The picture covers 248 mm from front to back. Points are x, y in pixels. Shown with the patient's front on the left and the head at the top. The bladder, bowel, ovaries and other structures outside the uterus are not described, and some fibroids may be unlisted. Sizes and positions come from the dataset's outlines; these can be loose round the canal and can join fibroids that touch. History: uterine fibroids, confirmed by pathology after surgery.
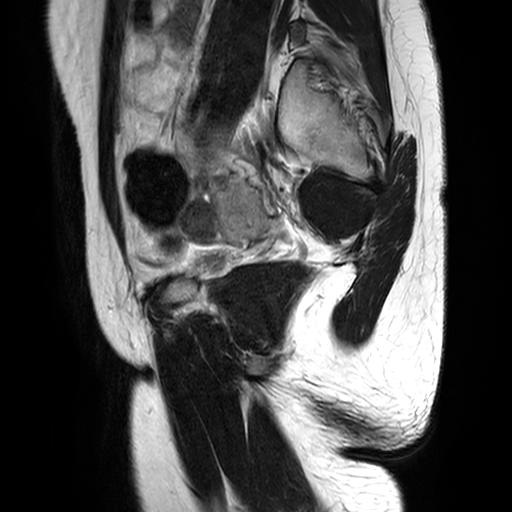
Pelvic MRI, T2-weighted sagittal section, full field of view.
This image runs through the lateral part of the uterus. A 22 x 19 mm subserosal leiomyoma is seen. It is mostly exophytic. On T2 it is hypointense relative to the myometrium.
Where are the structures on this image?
The myometrium lies at (242, 222).
Leiomyoma: (198, 220).